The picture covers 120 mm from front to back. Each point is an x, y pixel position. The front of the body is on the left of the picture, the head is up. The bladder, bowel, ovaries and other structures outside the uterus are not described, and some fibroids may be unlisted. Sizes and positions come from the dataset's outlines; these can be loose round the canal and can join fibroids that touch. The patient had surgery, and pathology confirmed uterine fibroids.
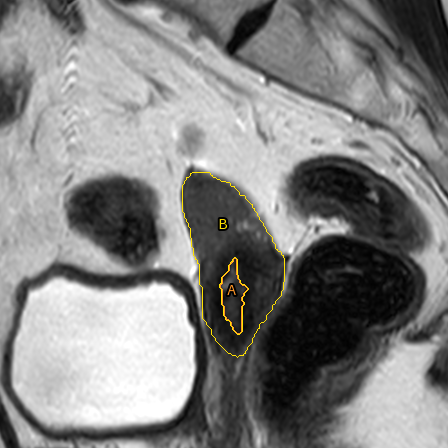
MRI of the uterus, sagittal T2-weighted image, with lettered outlines.
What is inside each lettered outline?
A: endocervical canal
B: myometrium and cervical stroma
This image runs through the cervix and its canal but beside the endometrium.